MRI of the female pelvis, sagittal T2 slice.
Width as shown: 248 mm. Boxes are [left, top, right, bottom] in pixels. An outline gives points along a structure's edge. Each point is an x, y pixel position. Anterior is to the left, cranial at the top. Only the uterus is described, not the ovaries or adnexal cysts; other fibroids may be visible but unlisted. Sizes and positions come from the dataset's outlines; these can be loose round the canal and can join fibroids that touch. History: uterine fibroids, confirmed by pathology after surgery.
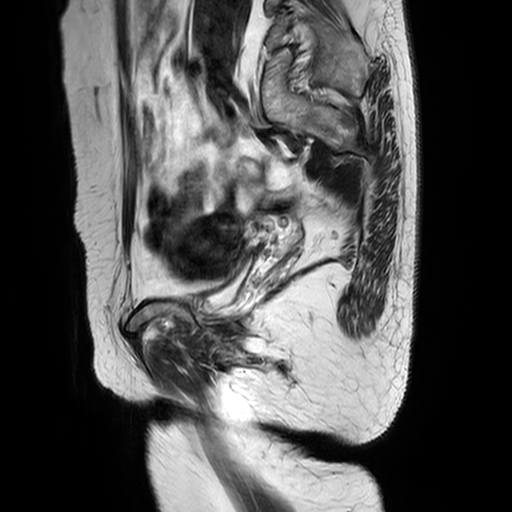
The slice passes through the lateral part of the uterus. There is a 1.2 x 0.7 cm fibroid. It is hypointense to the myometrium on T2.
The uterus lies at outline 231,211 235,211 243,222 242,254 222,278 189,277 164,257 153,253 144,241 144,229 152,221 161,220 181,226 201,217.
The fibroid lies at box [149, 225, 162, 248].